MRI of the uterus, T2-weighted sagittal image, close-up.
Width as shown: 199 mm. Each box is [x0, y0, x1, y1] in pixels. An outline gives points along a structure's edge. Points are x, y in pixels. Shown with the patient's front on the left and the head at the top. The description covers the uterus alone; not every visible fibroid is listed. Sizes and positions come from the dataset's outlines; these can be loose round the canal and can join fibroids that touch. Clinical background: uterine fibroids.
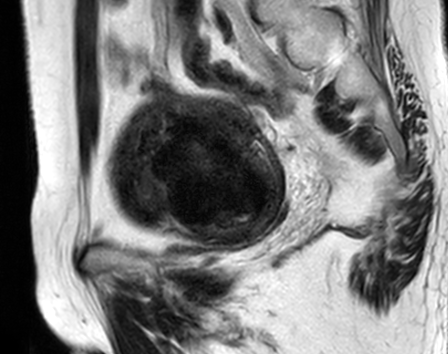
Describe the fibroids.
A fibroid measures 66 x 50 mm. It is hypointense to the myometrium on T2.
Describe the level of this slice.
This image runs through the lateral part of the uterus.
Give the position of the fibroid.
Box [118, 118, 265, 225].